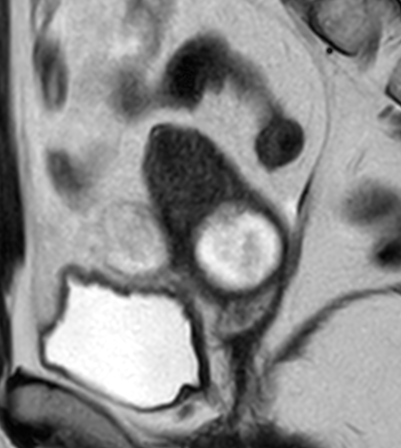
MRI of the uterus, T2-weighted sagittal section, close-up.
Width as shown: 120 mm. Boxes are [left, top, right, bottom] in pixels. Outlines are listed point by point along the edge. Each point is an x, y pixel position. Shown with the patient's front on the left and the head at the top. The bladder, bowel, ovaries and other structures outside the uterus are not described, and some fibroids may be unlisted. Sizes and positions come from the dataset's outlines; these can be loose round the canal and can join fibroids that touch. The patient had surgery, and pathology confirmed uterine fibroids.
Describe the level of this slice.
The slice passes through the lateral part of the uterus.
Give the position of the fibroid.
Box [191, 199, 283, 293].
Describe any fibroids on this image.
An intramural/subserosal fibroid at (236, 246) measures 29 x 28 mm. It lies mostly within the myometrium and has a subserosal part.